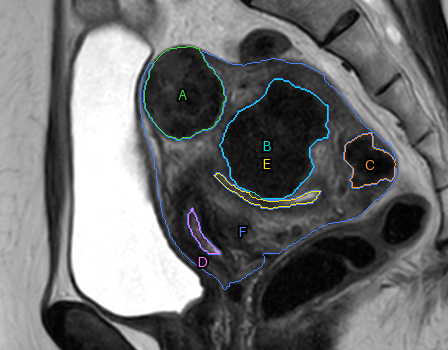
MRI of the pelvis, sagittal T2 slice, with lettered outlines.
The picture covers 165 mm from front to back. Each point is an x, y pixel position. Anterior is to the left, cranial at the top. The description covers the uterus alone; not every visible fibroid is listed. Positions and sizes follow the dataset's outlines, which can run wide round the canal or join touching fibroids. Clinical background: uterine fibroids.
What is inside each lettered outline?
A: myoma 2
B: myoma 1
C: myoma 3
D: endocervical canal
E: endometrial canal
F: myometrium and cervical stroma
The slice passes through the endometrial and endocervical canals. At least three myomas are seen. Myoma 1 at (267, 145): 45 x 39 mm, in the anterior body. Myoma 2 at (183, 96): 35 x 30 mm, intramural/subserosal, low in the anterior body, near the isthmus. Myoma 3 at (369, 165): 22 x 21 mm, in the fundus. All are T2 hypointense to the myometrium.